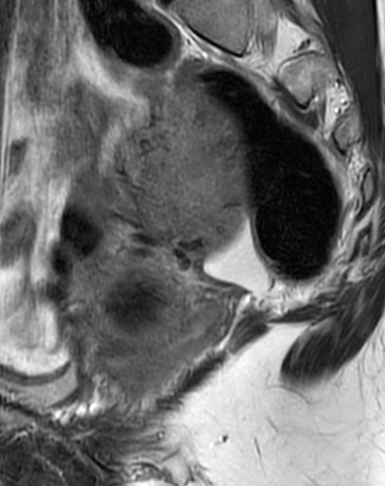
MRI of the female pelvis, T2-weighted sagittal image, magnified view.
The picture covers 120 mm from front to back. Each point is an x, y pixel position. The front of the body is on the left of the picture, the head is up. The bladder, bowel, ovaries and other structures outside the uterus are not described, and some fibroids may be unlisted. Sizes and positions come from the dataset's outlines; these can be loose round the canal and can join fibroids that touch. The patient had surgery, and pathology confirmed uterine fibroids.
This image runs through the lateral part of the uterus. A 2.4 x 1.8 cm fibroid is seen at (133, 298). It is hypointense to the myometrium on T2.